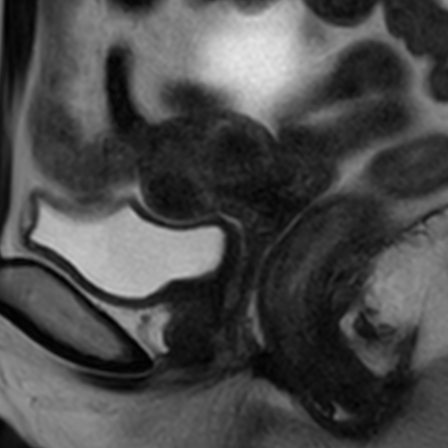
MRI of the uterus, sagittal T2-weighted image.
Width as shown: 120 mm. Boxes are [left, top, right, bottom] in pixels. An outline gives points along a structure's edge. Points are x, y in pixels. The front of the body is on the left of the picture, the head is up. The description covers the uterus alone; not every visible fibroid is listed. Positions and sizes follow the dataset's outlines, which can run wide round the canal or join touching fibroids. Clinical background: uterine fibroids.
The slice passes through the myometrium, with the endometrium out of plane. At least two fibroids are seen. Fibroid 1: 17 x 13 mm. Fibroid 2: 14 x 13 mm. Both are hypointense to the myometrium on T2.
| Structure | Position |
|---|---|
| uterus with any fibroids | outline 213,112 241,112 267,128 284,150 321,158 330,184 265,232 252,232 228,213 156,215 141,195 141,154 150,132 165,121 195,121 |
| fibroid 1 | outline 162,174 184,174 202,193 204,208 197,217 160,217 145,204 150,182 |
| fibroid 2 | outline 226,124 258,143 258,158 254,162 245,165 212,163 210,145 |